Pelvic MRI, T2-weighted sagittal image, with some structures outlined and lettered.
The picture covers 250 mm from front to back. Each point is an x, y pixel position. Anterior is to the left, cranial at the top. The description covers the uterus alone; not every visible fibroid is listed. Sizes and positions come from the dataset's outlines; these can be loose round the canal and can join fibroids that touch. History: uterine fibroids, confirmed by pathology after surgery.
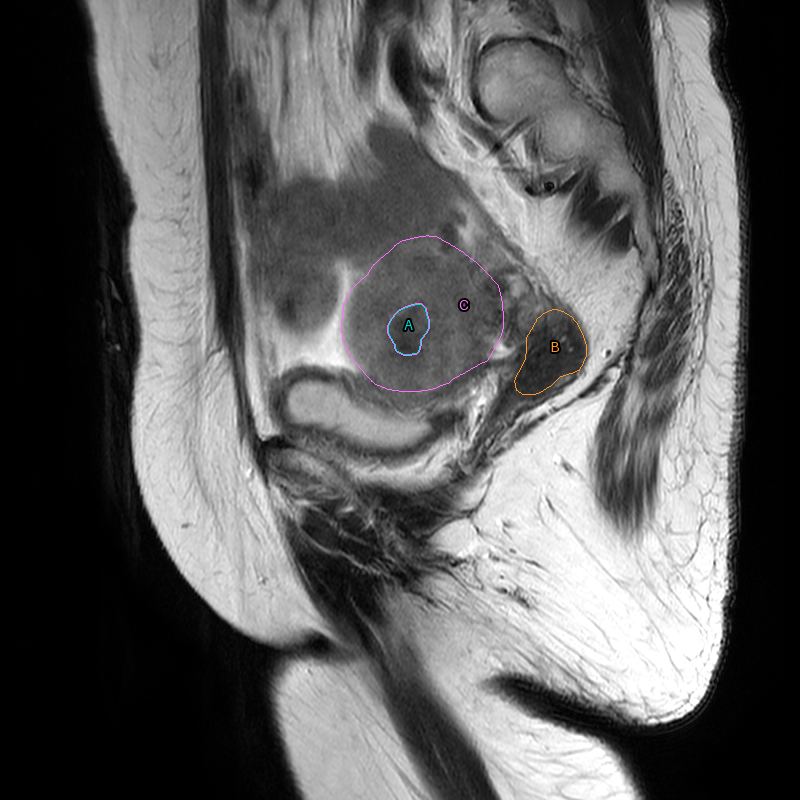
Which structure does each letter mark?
A: myoma
B: myometrium
C: myometrium
The slice passes through the myometrium, with the endometrium out of plane. There is a 17 x 12 mm myoma at (409, 325). It is T2 hypointense to the myometrium.